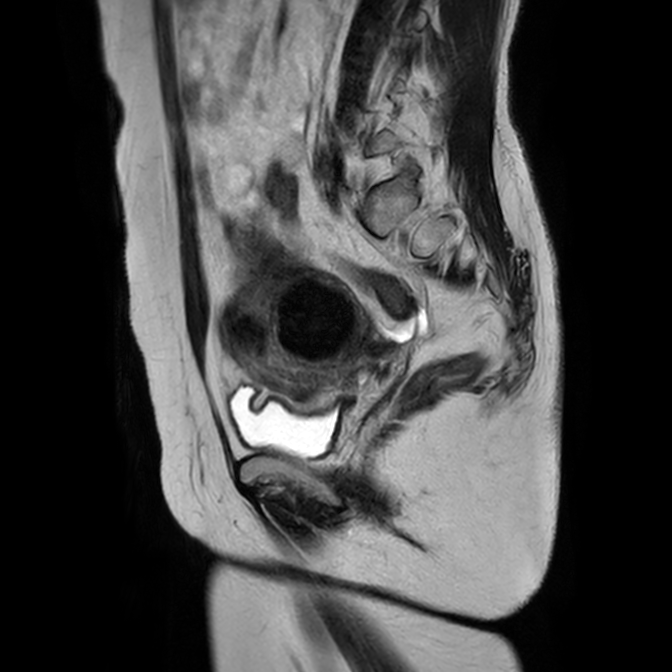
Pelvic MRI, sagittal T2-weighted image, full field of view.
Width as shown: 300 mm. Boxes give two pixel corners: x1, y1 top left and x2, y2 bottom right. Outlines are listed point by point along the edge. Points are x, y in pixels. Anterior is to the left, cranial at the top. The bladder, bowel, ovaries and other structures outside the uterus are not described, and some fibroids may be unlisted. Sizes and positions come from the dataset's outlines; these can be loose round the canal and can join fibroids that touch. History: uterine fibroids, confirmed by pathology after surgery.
The plane lies through the lateral part of the uterus. Three leiomyomas are recorded on this image. Leiomyoma 1: 39 x 37 mm, intramural, T2 hypointense to the myometrium. Leiomyoma 2: 26 x 15 mm, T2 hypointense to the myometrium. Leiomyoma 3: 6 x 4 mm.
The whole uterus is seen at box x1=220 y1=217 x2=398 y2=403.
Leiomyoma 1: box x1=275 y1=278 x2=355 y2=362.
Leiomyoma 2 occupies box x1=224 y1=304 x2=268 y2=354.
Leiomyoma 3: box x1=294 y1=393 x2=307 y2=401.